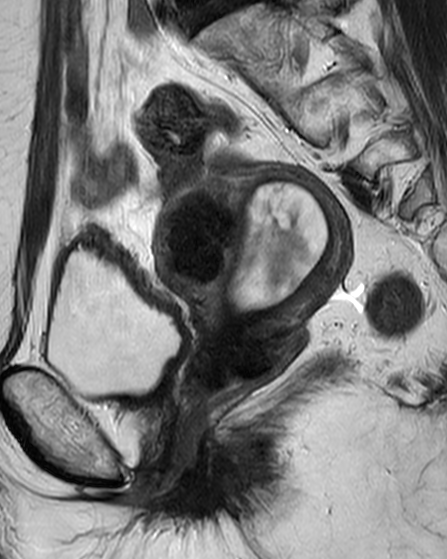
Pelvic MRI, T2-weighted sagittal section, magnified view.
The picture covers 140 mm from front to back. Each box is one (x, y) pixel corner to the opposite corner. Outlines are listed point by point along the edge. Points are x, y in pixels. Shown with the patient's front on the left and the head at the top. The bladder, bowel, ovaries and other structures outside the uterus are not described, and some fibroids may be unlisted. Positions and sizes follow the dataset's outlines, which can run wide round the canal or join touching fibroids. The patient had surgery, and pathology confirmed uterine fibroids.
Level: through the endometrial canal. A myoma low in the anterior body, near the isthmus measures 3.0 x 2.2 cm. It is T2 hypointense to the myometrium. The endometrium is about 10 mm thick on this image.
The whole uterus lies at box (152, 149) to (354, 388).
The endometrial canal occupies box (226, 182) to (327, 314).
Myoma: box (165, 190) to (235, 284).